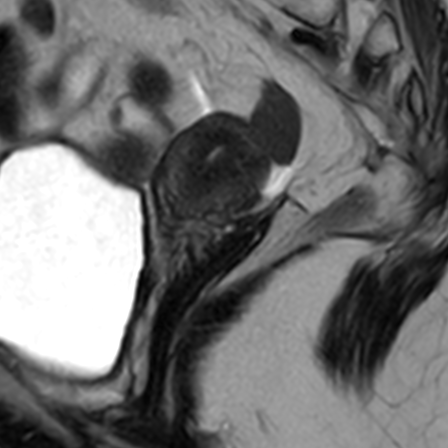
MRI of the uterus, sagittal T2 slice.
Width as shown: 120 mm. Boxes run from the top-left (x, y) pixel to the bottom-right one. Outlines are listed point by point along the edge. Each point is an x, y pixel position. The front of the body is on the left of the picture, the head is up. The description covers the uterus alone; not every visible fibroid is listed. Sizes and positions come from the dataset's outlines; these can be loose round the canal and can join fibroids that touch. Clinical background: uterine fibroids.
The slice passes through the myometrium, at the margin of the endometrial canal.
The whole uterus lies at box (152, 113) to (269, 225).
The endometrium occupies outline 219,147 221,147 221,149 210,160 208,158 212,154 212,152.